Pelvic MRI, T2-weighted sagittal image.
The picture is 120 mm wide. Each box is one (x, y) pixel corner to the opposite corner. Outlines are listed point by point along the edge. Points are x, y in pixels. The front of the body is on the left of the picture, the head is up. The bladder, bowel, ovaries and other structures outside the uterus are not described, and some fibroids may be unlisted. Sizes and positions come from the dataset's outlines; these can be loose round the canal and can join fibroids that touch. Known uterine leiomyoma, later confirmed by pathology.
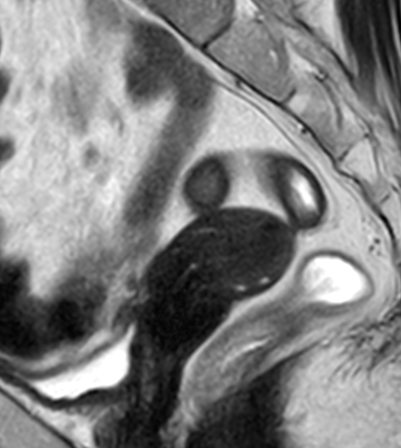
This image runs through the canal at the isthmus. This slice shows at least two fibroids. Fibroid 1: 8 x 6 mm, intramural/subserosal. Fibroid 2: 7 x 4 mm, intramural/subserosal. Fibroid 1 lies mostly within the myometrium and has a subserosal part.
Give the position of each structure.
The uterus with any fibroids is seen at box (150, 208) to (293, 351).
The canal at the isthmus is seen at outline 190,266 191,268 195,266 183,278 180,279 176,286 180,278.
Fibroid 1 is seen at box (261, 216) to (285, 235).
Fibroid 2 is seen at box (271, 246) to (291, 258).